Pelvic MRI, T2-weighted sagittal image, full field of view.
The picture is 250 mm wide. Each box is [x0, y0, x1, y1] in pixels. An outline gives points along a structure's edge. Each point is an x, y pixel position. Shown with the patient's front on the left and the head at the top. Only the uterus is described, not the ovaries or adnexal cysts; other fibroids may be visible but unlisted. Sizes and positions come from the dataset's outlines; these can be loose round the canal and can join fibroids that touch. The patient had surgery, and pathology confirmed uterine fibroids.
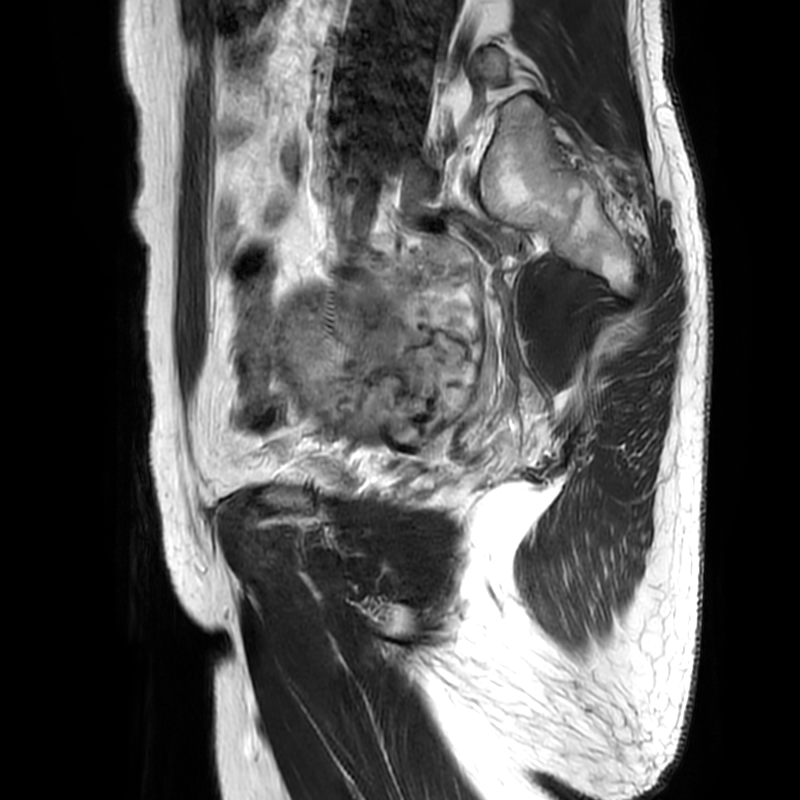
This image runs through the lateral part of the uterus, away from the endometrium. A myoma measures 4.7 x 2.3 cm.